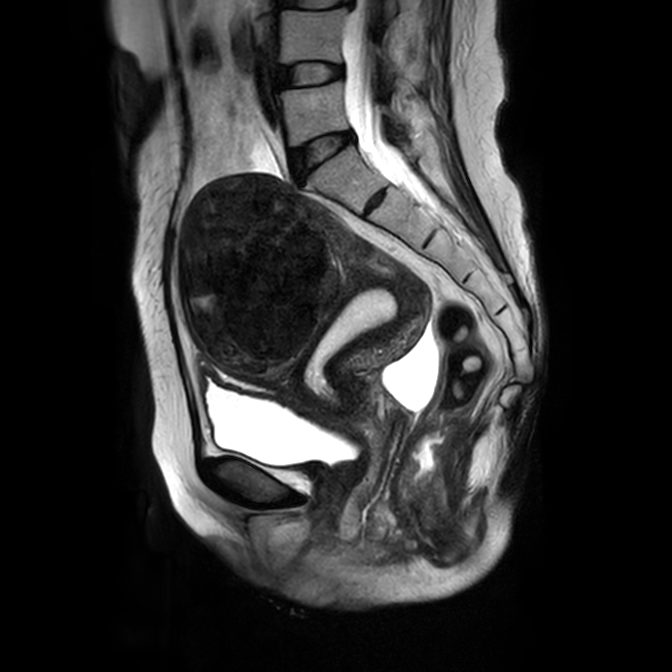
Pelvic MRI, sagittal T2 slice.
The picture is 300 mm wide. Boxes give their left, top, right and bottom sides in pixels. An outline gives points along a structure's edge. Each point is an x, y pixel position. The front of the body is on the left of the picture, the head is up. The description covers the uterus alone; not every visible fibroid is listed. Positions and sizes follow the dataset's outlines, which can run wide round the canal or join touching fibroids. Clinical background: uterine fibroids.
The slice passes through the body of the uterus and its endometrium. A 90 x 73 mm intramural/subserosal fibroid is seen. It bulges the serosal contour. It is T2 hypointense to the myometrium. Endometrial thickness is about 15 mm here.
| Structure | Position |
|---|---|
| uterus with any fibroids | outline (254, 173) (271, 175) (320, 203) (429, 290) (429, 315) (418, 340) (381, 371) (380, 399) (360, 418) (328, 418) (291, 393) (240, 381) (207, 361) (188, 334) (178, 270) (185, 212) (207, 184) |
| endometrial canal | outline (366, 289) (384, 289) (389, 292) (396, 302) (397, 311) (395, 317) (387, 323) (359, 332) (325, 363) (324, 379) (337, 395) (340, 404) (335, 405) (315, 394) (304, 380) (304, 374) (314, 351) (338, 315) (357, 293) |
| fibroid | outline (254, 173) (271, 175) (292, 191) (323, 237) (339, 277) (331, 306) (302, 352) (263, 373) (230, 367) (206, 350) (188, 317) (178, 270) (180, 228) (196, 193) (215, 180) |